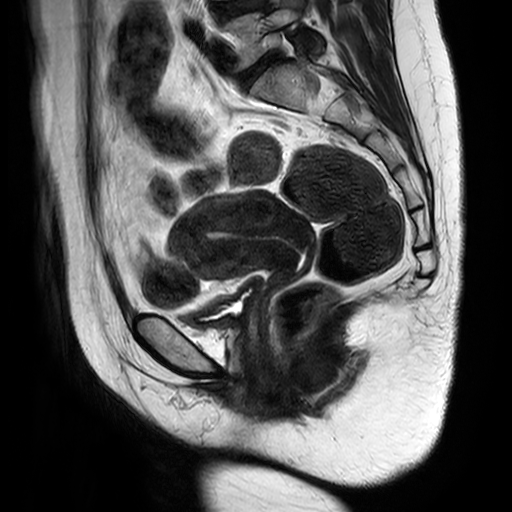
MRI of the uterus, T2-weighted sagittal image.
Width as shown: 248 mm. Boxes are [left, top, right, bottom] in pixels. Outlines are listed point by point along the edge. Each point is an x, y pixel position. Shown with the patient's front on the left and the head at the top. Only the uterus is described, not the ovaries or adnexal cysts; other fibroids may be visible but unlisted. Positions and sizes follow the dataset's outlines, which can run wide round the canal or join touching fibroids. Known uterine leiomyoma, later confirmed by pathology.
Level: through the endometrial and endocervical canals. The uterus is anteverted. This slice shows at least four myomas. Myoma 1: 1.6 x 1.3 cm, intramural, at the posterior isthmus. Myoma 2: 1.9 x 1.1 cm, at the anterior isthmus. Myoma 3: 9 x 8 mm, in the anterior body. Myoma 4: 7 x 6 mm, at the posterior fundus.
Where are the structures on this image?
Uterus with any fibroids: outline 260,189 300,214 315,234 295,271 260,269 202,281 170,255 170,230 195,202.
The endometrial and endocervical canal occupies outline 211,232 232,233 240,236 259,236 260,237 274,236 278,237 281,239 286,240 290,245 297,249 300,253 300,256 293,248 288,246 279,239 252,239 248,240 238,237 234,238 219,237 213,240 205,235 205,234.
Myoma 1: outline 253,200 268,201 273,208 274,212 272,219 265,226 252,224 246,219 242,212 243,206 247,202.
Myoma 2 lies at outline 261,245 272,245 278,252 276,260 270,264 264,264 259,258 256,264 242,264 241,258 245,254 255,254 258,257.
Myoma 3 is seen at box [223, 243, 239, 258].
Myoma 4 lies at box [192, 214, 205, 225].